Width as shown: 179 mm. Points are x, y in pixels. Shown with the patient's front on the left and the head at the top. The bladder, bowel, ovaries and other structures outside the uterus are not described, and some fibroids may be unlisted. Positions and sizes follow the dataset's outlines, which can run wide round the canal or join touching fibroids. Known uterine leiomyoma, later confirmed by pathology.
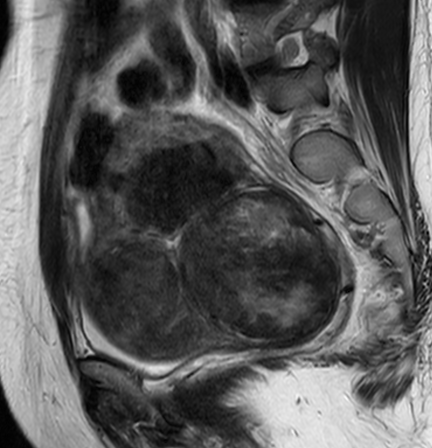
MRI of the uterus, sagittal T2-weighted image.
The plane lies through the lateral part of the uterus, away from the endometrium. At least four fibroids are seen. Fibroid 1: 70 x 60 mm, intramural/subserosal, heterogeneous T2 signal. Fibroid 2: 58 x 41 mm, intramural/subserosal, T2 hypointense to the myometrium. Fibroid 3: 47 x 36 mm, T2 hypointense to the myometrium. Fibroid 4: 10 x 8 mm. Fibroid 1 bulges the serosal contour.
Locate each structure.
The myometrium lies at (133, 132).
Fibroid 1 lies at (254, 263).
Fibroid 2 lies at (132, 293).
Fibroid 3 is seen at (167, 185).
Fibroid 4 is seen at (116, 180).